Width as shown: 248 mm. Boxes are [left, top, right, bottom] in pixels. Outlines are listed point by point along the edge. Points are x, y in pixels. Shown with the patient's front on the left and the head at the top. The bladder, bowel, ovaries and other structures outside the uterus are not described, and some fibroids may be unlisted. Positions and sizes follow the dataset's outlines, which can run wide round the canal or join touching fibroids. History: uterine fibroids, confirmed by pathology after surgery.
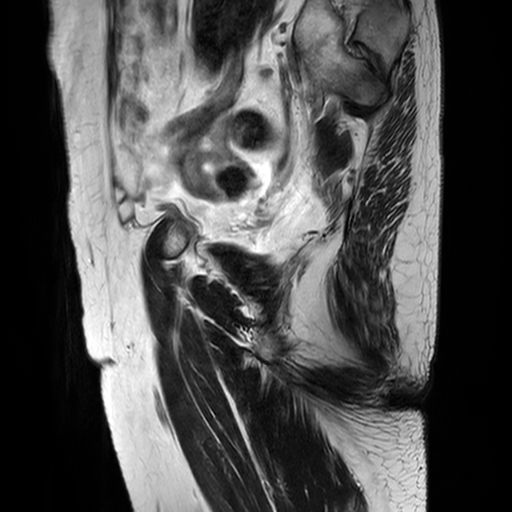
MRI of the pelvis, T2-weighted sagittal section, whole slice.
Level: through the myometrium, at the margin of the endometrial canal. A 1.7 x 1.5 cm intramural fibroid is seen. It is T2 hypointense to the myometrium.
The uterus with any fibroids occupies outline 217,149 238,156 258,178 255,187 234,201 212,203 197,199 183,186 183,159 193,151.
The endometrium is seen at box [202, 163, 212, 172].
Fibroid: outline 229,166 239,168 246,176 246,190 238,196 228,196 216,183 217,173.